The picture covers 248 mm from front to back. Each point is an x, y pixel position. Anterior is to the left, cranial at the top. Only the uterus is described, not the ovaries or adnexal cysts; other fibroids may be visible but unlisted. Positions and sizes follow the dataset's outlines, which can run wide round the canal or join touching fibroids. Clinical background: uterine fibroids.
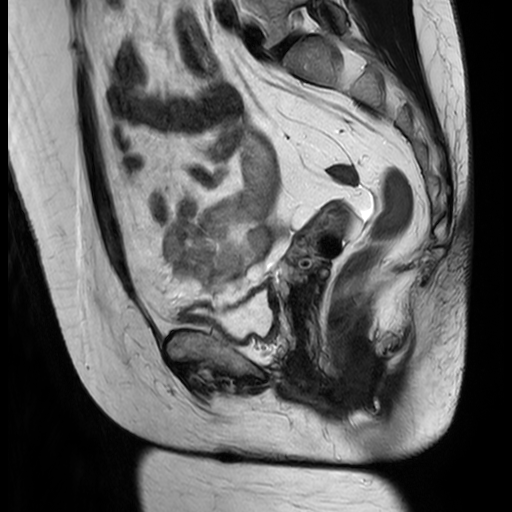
MRI of the uterus, T2-weighted sagittal image, whole slice.
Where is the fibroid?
(329, 245).
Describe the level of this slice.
The slice passes through the lateral part of the uterus.
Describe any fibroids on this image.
An intramural/subserosal fibroid at (329, 245) measures 13 x 12 mm. It lies mostly within the myometrium and has a subserosal part. It is T2 hypointense to the myometrium.